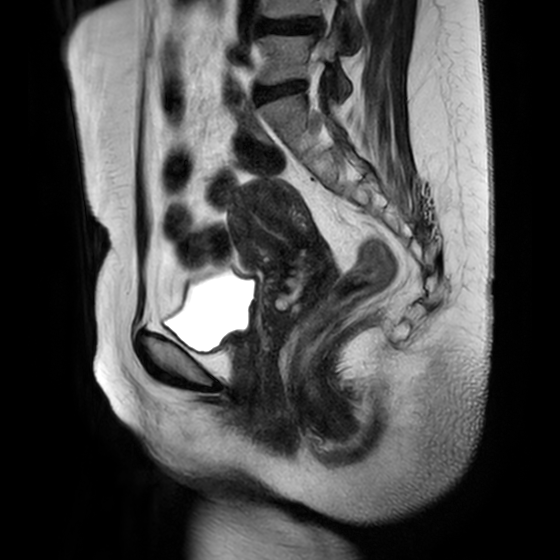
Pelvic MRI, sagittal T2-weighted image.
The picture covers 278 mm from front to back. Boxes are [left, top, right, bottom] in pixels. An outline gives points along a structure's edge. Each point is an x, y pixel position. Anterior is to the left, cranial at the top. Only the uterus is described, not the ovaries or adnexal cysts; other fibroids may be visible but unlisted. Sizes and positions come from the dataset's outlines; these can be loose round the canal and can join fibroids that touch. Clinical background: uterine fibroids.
This image runs through the endometrial and endocervical canals. The uterus lies anteverted. Size of the uterus in this plane: 7.4 x 4.8 cm, myomas included. Two myomas are recorded on this image. Myoma 1: 1.2 x 1.1 cm, intramural/subserosal, in the anterior uterine body, T2 isointense to the myometrium. Myoma 2: 1.3 x 0.8 cm, intramural, in the posterior body. A 6 mm nabothian cyst is seen.
[{"name": "uterus", "at": "box [228, 178, 333, 325]"}, {"name": "endocervical canal", "at": "outline 301,250 305,250 304,259 311,266 311,272 298,298 294,301 287,301 280,298 279,294 290,292 287,279 294,275 290,272 297,266 295,263 291,264 291,261 297,259"}, {"name": "endometrial canal", "at": "outline 249,211 251,211 268,229 271,229 275,232 280,232 281,235 286,239 289,246 283,239 279,239 274,234 265,230 255,220"}, {"name": "myoma 1", "at": "box [239, 247, 260, 269]"}, {"name": "myoma 2", "at": "box [274, 186, 291, 206]"}, {"name": "nabothian cyst", "at": "box [276, 299, 287, 309]"}]